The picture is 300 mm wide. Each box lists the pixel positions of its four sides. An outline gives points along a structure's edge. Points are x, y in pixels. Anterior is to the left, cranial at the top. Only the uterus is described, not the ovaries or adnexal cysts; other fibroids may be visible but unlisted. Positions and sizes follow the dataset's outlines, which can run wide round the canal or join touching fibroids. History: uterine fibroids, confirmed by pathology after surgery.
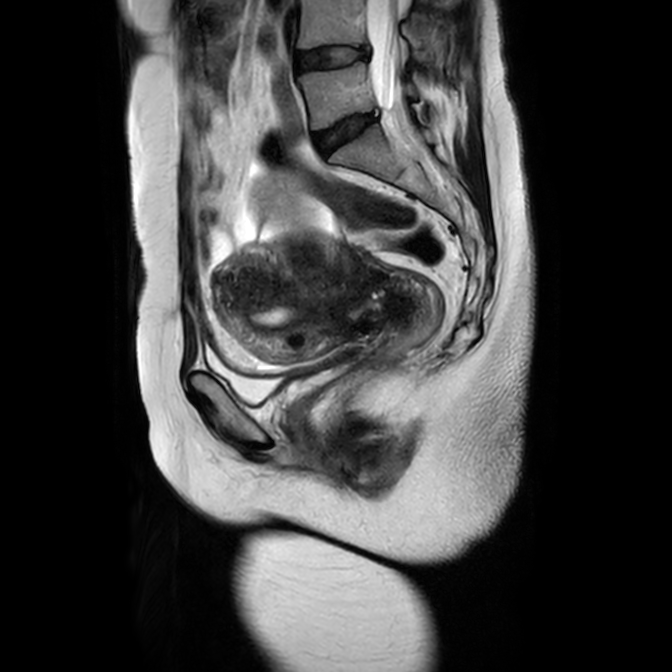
Pelvic MRI, sagittal T2 slice.
This image runs through the body of the uterus and its endometrium. Five leiomyomas are recorded on this image. Leiomyoma 1: 30 x 20 mm, in the posterior fundus, T2 hypointense to the myometrium. Leiomyoma 2: 16 x 15 mm, intramural, in the posterior uterine body, T2 hypointense to the myometrium. Leiomyoma 3: 9 x 7 mm, intramural, in the posterior body just above the isthmus. Leiomyoma 4: 9 x 7 mm, intramural, in the anterior body. Leiomyoma 5: 8 x 7 mm, low in the anterior body, near the isthmus. At least two nabothian cysts are seen, the largest 4 mm.
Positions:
- Whole uterus: box left=212, top=232, right=445, bottom=361
- Endometrium: box left=250, top=307, right=307, bottom=326
- Canal at the isthmus: outline (368, 299) (372, 299) (380, 306) (380, 308) (374, 310) (367, 307) (354, 320) (350, 316) (352, 311) (363, 307) (367, 303)
- Leiomyoma 1: box left=212, top=267, right=277, bottom=308
- Leiomyoma 2: box left=288, top=243, right=320, bottom=276
- Leiomyoma 3: box left=327, top=266, right=343, bottom=283
- Leiomyoma 4: box left=285, top=332, right=304, bottom=347
- Leiomyoma 5: box left=357, top=317, right=373, bottom=333
- Nabothian cyst 1: box left=379, top=289, right=384, bottom=296
- Nabothian cyst 2: box left=372, top=292, right=376, bottom=298